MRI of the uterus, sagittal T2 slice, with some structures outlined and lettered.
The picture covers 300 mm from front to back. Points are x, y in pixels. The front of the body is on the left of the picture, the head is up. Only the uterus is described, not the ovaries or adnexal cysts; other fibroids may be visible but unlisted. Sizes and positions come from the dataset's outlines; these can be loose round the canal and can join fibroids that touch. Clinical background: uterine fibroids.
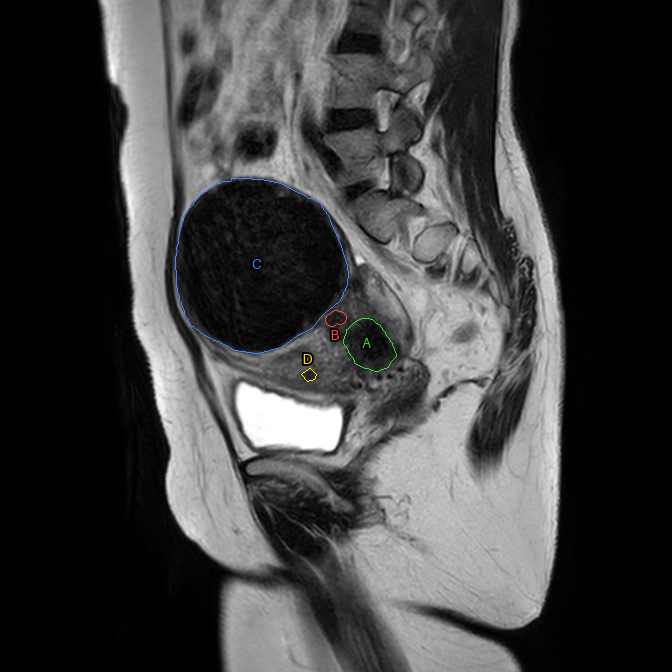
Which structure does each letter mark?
A: leiomyoma 2
B: leiomyoma 3
C: leiomyoma 1
D: leiomyoma 4
This image runs through the lateral part of the uterus, away from the endometrium. Four leiomyomas are recorded on this image. Leiomyoma 1 at (257, 264): 8.0 x 7.8 cm, T2 hypointense to the myometrium. Leiomyoma 2 at (367, 343): 2.6 x 2.2 cm, T2 hypointense to the myometrium. Leiomyoma 3 at (335, 317): 1.0 x 0.7 cm, T2 hypointense to the myometrium. Leiomyoma 4 at (309, 375): 7 x 6 mm, intramural.